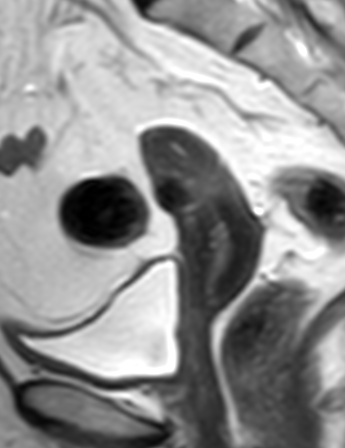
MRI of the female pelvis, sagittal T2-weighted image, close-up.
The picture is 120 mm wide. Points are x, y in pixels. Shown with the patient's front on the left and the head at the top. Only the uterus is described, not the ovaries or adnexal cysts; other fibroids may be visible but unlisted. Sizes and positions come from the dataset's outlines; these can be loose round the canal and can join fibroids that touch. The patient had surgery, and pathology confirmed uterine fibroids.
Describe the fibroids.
A 1.2 x 1.1 cm intramural/subserosal myoma is seen low in the anterior body, near the isthmus at (169, 194). It lies mostly within the myometrium and has a subserosal part. It is hypointense to the myometrium on T2.
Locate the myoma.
(169, 194).
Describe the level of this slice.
Level: through the endocervical canal and the edge of the endometrial canal.